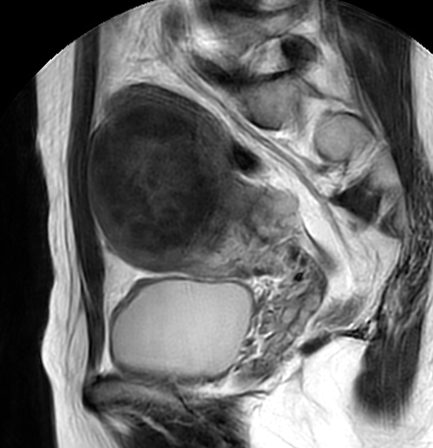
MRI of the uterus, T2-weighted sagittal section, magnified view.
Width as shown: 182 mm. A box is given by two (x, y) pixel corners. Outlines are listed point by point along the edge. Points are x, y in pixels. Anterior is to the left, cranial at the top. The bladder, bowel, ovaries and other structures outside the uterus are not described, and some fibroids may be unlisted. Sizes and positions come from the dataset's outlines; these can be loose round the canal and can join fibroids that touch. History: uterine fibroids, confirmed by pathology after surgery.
Findings: The plane lies through the lateral part of the uterus, away from the endometrium. There is a 62 x 54 mm intramural/subserosal leiomyoma. It bulges the serosal contour. It is T2 hypointense to the myometrium.
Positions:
- Uterus with any fibroids: outline (136, 98) (170, 102) (200, 117) (240, 179) (294, 196) (294, 251) (285, 272) (234, 276) (148, 271) (110, 251) (91, 206) (90, 140) (114, 110)
- Leiomyoma: outline (142, 106) (171, 110) (191, 120) (217, 174) (207, 223) (188, 242) (164, 251) (127, 247) (117, 239) (90, 187) (96, 135) (108, 120)
Impression: Intramural/subserosal uterine leiomyoma, 62 x 54 mm in this plane.